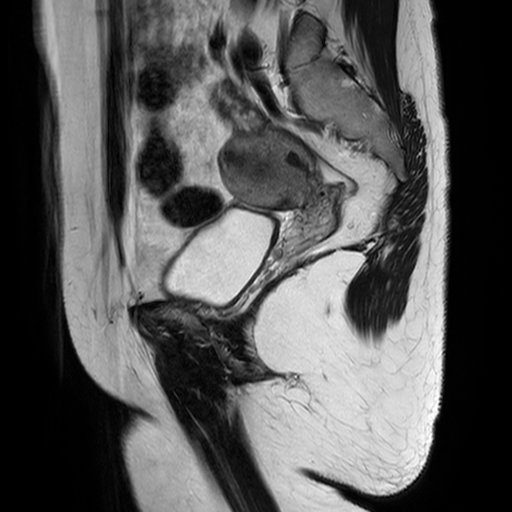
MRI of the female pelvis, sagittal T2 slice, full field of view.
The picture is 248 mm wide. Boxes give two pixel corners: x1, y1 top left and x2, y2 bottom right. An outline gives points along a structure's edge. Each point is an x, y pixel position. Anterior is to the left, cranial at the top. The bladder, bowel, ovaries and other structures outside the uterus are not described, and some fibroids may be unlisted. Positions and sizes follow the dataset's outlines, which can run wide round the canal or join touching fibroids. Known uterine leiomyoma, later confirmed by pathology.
Level: through the lateral part of the uterus, away from the endometrium. At least two fibroids are seen. Fibroid 1: 11 x 5 mm, intramural. Fibroid 2: 6 x 6 mm, intramural.
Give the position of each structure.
The whole uterus is seen at box x1=219 y1=130 x2=322 y2=209.
Fibroid 1: box x1=224 y1=151 x2=244 y2=165.
Fibroid 2: box x1=287 y1=153 x2=298 y2=163.